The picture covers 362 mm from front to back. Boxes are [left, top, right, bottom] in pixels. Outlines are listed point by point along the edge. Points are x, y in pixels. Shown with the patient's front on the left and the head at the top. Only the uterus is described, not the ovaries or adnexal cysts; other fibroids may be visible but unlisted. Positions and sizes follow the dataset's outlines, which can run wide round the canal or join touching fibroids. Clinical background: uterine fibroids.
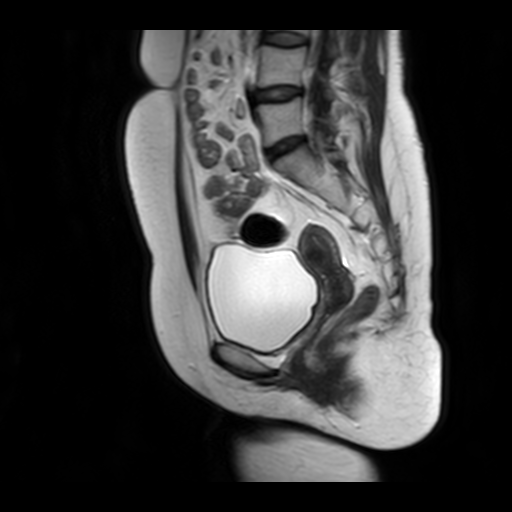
Pelvic MRI, T2-weighted sagittal section, full field of view.
Level: through the myometrium, at the margin of the endometrial canal. An intramural fibroid in the anterior body at (316, 257) measures 10 x 9 mm. It is larger on neighboring slices. On T2 it is hypointense relative to the myometrium.